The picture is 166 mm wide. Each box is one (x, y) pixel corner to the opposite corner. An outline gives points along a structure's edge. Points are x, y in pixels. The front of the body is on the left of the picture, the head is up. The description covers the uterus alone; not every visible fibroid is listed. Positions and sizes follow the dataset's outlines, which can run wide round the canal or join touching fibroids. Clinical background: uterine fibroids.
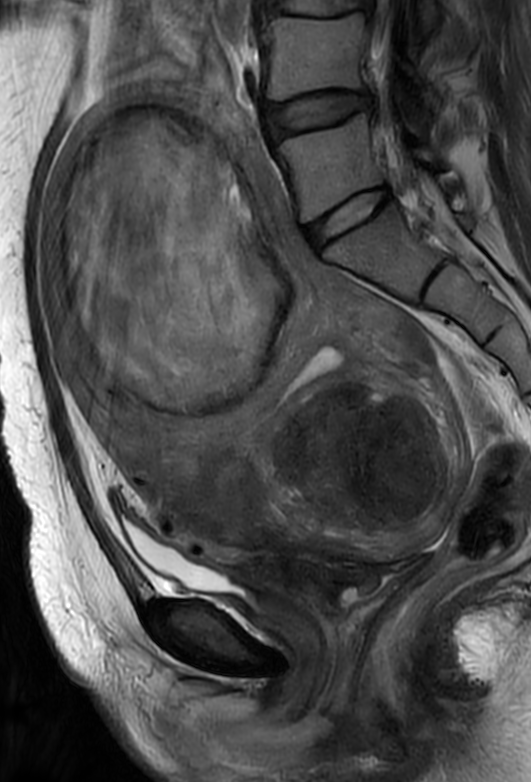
MRI of the pelvis, T2-weighted sagittal section, close-up.
The slice passes through the endometrial canal. At least two fibroids are seen. Fibroid 1 at (165, 265): 99 x 68 mm, intramural. Fibroid 2 at (355, 461): 56 x 47 mm, in the posterior body, T2 hypointense to the myometrium. The endometrium is about 6 mm thick on this image. A 6 mm nabothian cyst is seen.